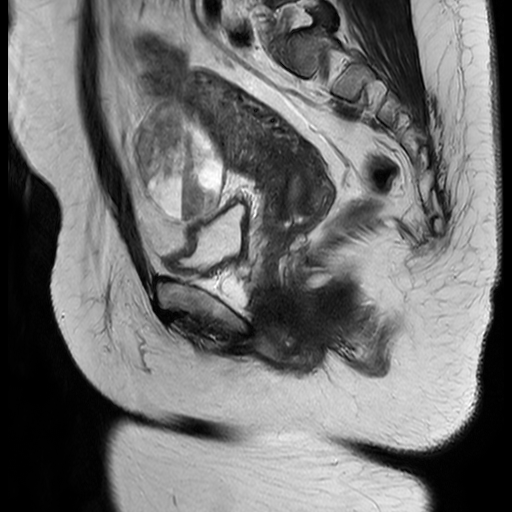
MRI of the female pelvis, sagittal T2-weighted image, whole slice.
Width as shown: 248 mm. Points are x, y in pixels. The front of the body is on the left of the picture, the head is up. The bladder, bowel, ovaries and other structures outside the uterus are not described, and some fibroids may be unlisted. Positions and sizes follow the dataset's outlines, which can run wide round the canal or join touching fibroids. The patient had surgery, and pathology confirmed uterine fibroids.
The slice passes through the endocervical canal, with the endometrium out of plane. At least two nabothian cysts are seen, the largest 3 mm.
Myometrium: (252, 140).
Endocervical canal: (295, 189).
Nabothian cyst 1 is seen at (287, 224).
Nabothian cyst 2 is seen at (300, 218).